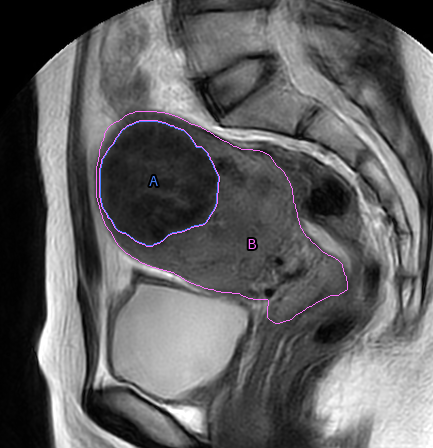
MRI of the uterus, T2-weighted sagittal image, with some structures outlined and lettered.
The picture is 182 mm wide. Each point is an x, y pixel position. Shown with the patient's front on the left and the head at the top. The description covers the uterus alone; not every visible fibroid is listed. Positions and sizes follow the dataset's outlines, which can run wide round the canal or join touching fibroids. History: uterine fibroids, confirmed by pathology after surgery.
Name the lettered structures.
A: fibroid
B: myometrium
Level: through the lateral part of the uterus. An intramural fibroid measures 5.3 x 5.0 cm. It reaches the serosa. It is T2 hypointense to the myometrium.